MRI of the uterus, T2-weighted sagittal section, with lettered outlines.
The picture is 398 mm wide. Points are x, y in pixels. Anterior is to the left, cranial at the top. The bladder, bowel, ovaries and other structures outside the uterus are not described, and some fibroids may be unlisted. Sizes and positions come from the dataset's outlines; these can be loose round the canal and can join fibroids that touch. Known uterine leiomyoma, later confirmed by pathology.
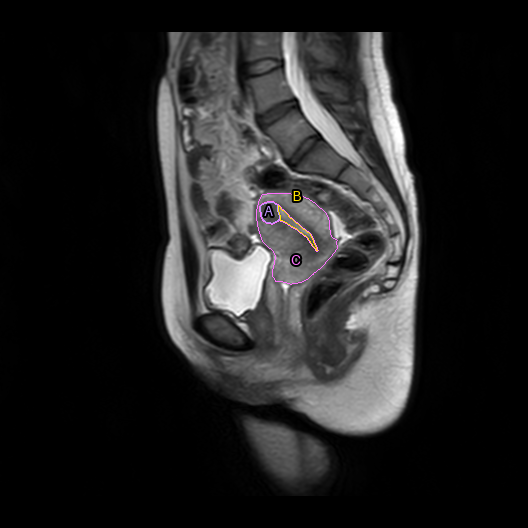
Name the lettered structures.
A: myoma
B: endometrial canal
C: myometrium
The slice passes through the endometrial canal. A submucosal myoma at the anterior fundus at (269, 211) measures 18 x 16 mm. It is T2 hypointense to the myometrium.